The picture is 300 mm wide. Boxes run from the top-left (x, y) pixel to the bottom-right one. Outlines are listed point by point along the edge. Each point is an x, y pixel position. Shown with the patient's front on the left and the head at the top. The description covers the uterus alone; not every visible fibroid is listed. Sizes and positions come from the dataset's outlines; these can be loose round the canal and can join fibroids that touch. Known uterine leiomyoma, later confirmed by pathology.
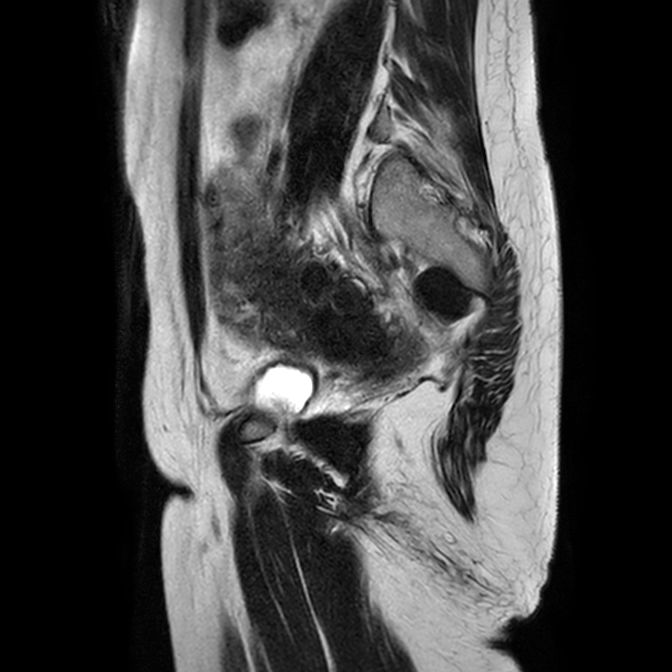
MRI of the female pelvis, T2-weighted sagittal section, whole slice.
Findings: This image runs through the lateral part of the uterus. Two fibroids are recorded on this image. Fibroid 1: 1.8 x 1.4 cm, intramural. Fibroid 2: 1.4 x 1.3 cm, intramural. Both are T2 hypointense to the myometrium.
On this image:
- Uterus: box (204, 165) to (422, 373)
- Fibroid 1: box (300, 261) to (329, 301)
- Fibroid 2: box (333, 281) to (360, 309)
Impression: Multiple uterine fibroids, the largest 1.8 x 1.4 cm in this plane.